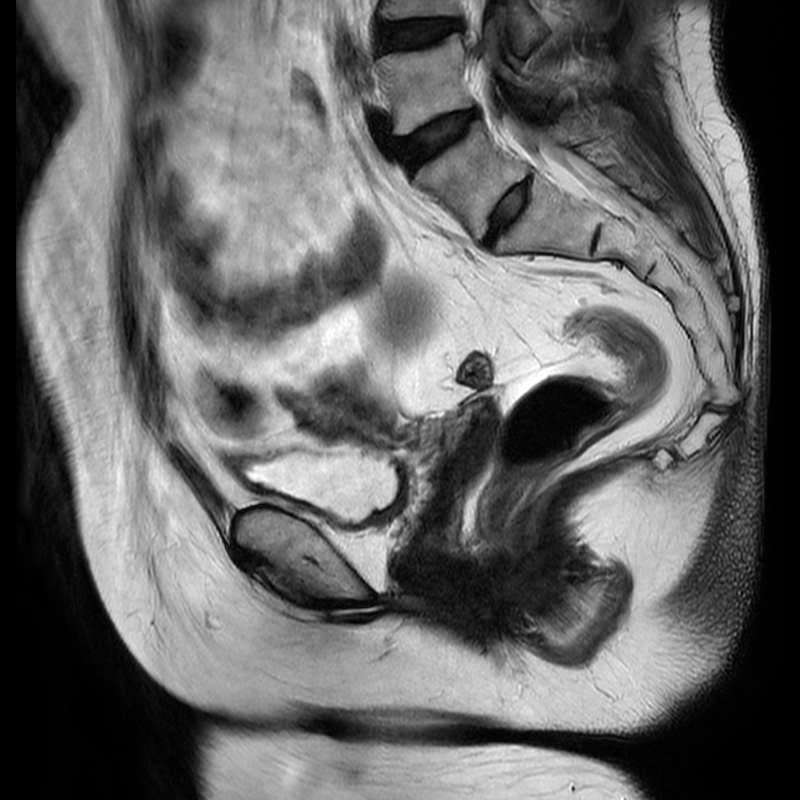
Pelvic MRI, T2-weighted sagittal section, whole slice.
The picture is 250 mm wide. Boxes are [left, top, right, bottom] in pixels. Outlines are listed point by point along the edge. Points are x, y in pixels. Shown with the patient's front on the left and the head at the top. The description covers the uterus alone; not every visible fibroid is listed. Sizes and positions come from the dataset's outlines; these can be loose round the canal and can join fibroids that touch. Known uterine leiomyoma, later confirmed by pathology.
Level: through the lateral part of the uterus.
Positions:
- Uterus with any fibroids (part 1): outline 388,267 418,273 438,287 437,332 418,354 387,360 368,373 369,393 397,411 398,422 390,433 375,445 364,438 327,444 298,427 295,413 280,406 275,393 305,393 334,366 366,357 362,304 375,278
- Uterus with any fibroids (part 2): outline 479,400 495,400 499,404 496,437 471,479 463,484 438,482 432,478 434,462